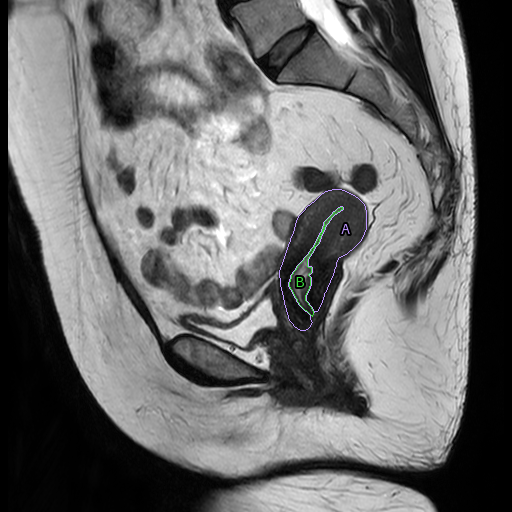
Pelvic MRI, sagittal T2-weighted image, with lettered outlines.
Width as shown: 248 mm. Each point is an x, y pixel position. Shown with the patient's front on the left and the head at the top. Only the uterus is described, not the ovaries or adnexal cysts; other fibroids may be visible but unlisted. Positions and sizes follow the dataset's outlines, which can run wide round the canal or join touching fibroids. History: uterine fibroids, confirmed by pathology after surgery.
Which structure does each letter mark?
A: myometrium and cervical stroma
B: endometrial and endocervical canal
The plane lies along the endocervical canal and up the endometrial canal.